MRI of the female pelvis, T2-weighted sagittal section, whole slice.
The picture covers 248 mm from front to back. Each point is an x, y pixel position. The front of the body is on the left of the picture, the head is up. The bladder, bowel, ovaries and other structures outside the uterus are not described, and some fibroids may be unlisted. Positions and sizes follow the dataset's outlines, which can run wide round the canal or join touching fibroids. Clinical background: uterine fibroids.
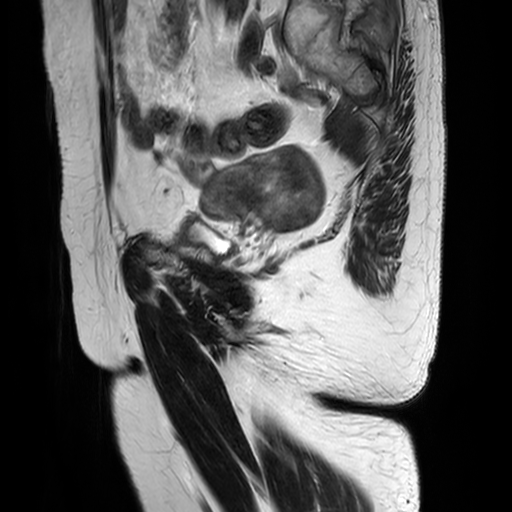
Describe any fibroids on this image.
There is a 62 x 42 mm myoma.
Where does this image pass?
Level: through a fibroid, away from the endometrium.
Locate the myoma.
(282, 190).